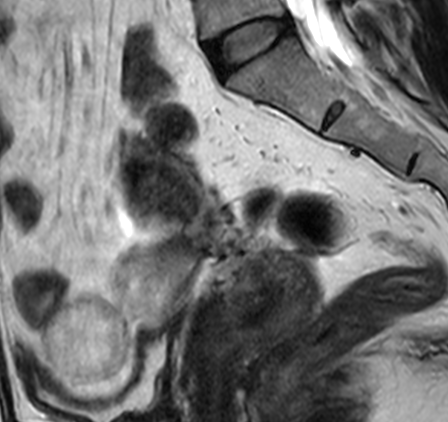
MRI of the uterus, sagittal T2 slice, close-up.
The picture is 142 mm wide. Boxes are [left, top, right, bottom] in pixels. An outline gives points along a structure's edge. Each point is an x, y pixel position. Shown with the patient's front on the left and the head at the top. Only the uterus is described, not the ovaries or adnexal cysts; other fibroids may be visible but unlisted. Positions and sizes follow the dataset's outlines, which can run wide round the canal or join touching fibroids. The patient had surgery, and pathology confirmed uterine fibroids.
Level: through the lateral part of the uterus. A 17 x 16 mm myoma is seen at (170, 126).